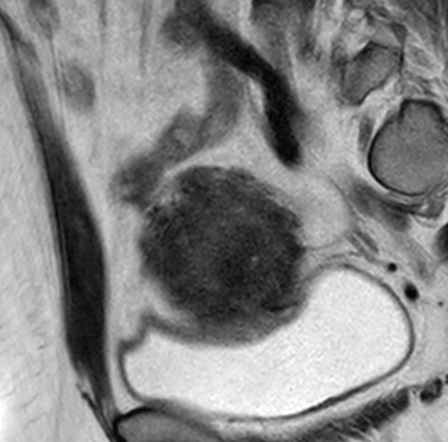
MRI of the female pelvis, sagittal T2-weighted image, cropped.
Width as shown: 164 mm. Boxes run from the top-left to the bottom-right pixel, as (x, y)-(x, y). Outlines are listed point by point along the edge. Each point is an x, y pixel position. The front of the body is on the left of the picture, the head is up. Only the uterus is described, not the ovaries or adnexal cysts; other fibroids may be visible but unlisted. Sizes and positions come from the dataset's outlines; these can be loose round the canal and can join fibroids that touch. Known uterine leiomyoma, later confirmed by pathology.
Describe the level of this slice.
Level: through the lateral part of the uterus.
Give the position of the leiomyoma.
Box (188, 201)-(283, 299).
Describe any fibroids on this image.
A 38 x 34 mm leiomyoma is seen. It is larger on neighboring slices. It is T2 isointense to the myometrium.